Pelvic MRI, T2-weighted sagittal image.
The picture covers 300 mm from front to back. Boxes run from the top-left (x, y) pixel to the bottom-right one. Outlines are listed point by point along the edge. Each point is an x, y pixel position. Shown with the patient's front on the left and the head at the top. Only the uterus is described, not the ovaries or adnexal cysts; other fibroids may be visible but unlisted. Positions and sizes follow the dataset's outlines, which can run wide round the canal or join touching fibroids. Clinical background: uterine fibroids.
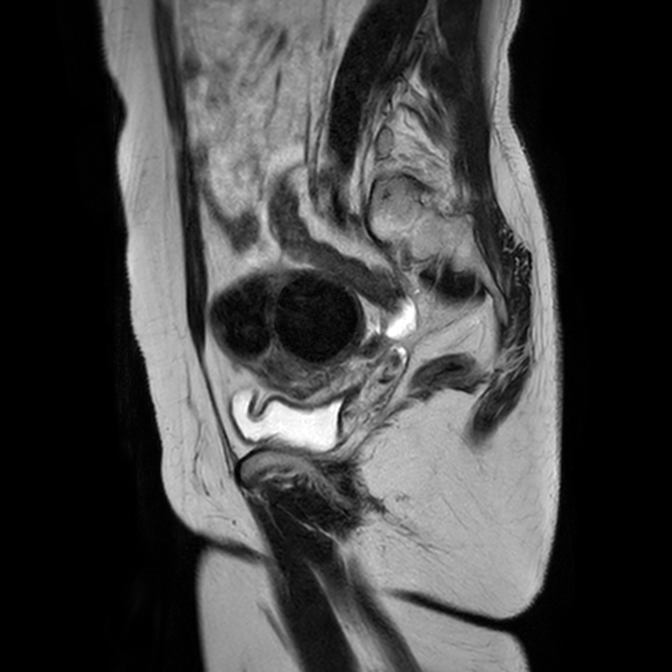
The plane lies through the lateral part of the uterus. This slice shows at least two fibroids. Fibroid 1 at (315, 319): 4.0 x 3.7 cm, intramural. Fibroid 2 at (244, 312): 3.6 x 3.0 cm, intramural. Both are hypointense to the myometrium on T2.